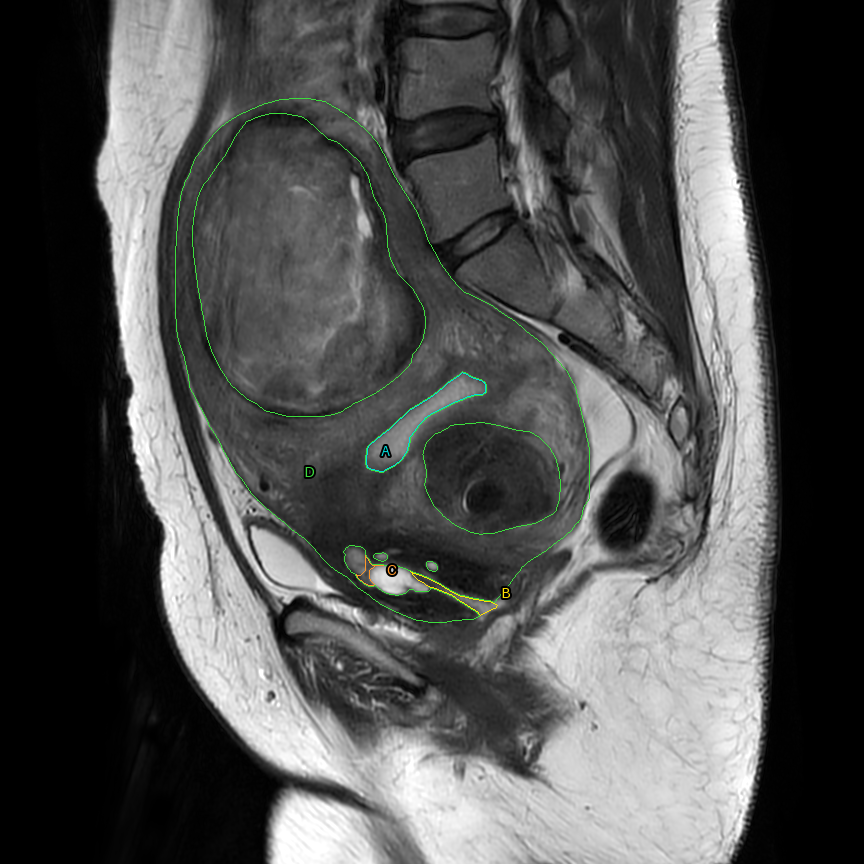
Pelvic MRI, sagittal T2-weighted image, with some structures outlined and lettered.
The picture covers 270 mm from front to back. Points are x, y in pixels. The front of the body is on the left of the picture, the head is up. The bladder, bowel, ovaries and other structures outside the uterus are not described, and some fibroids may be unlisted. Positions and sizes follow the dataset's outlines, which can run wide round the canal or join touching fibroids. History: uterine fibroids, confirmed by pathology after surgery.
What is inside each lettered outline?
A: endometrium
B: endocervical canal
C: endometrium
D: myometrium and cervical stroma
Level: along the endocervical canal and up the endometrial canal. In this plane the uterus measures 174 x 111 mm, fibroids included. Two fibroids are recorded on this image. Fibroid 1 at (305, 313): 96 x 68 mm, intramural, reaching the serosa, heterogeneous T2 signal. Fibroid 2 at (484, 478): 46 x 36 mm, in the posterior uterine body, T2 hypointense to the myometrium. Endometrial thickness is about 9 mm here. At least four nabothian cysts are seen, the largest 20 mm.